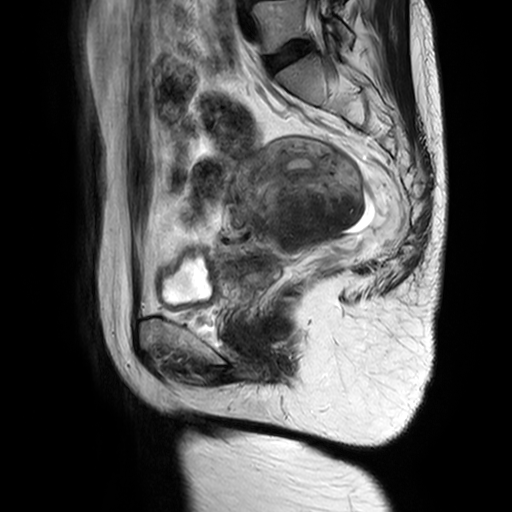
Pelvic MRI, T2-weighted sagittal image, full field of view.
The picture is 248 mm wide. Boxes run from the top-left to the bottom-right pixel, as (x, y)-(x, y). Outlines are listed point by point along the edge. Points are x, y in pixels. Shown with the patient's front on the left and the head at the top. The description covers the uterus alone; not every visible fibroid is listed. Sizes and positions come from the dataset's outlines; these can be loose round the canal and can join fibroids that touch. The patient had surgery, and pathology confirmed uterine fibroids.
Level: through the body of the uterus and its endometrium. An intramural/subserosal myoma in the posterior body measures 46 x 32 mm. It is T2 hypointense to the myometrium.
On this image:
- Uterus with any fibroids: box (223, 136)-(364, 253)
- Endometrium: box (285, 157)-(314, 170)
- Myoma: box (272, 186)-(363, 253)